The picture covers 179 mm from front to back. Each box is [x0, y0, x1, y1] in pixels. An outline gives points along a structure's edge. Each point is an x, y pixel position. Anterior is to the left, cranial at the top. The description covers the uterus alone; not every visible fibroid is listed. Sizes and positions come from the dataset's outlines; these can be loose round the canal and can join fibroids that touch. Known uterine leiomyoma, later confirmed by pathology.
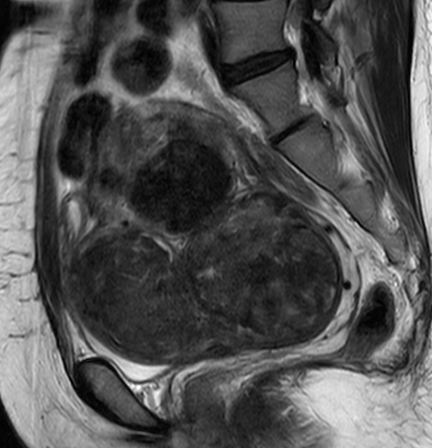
Pelvic MRI, sagittal T2-weighted image, close-up.
Findings: This image runs through the lateral part of the uterus. Four myomas are recorded on this image. Myoma 1: 6.6 x 5.4 cm. Myoma 2: 5.9 x 4.4 cm, intramural, reaching the serosa. Myoma 3: 4.5 x 3.6 cm, T2 hypointense to the myometrium. Myoma 4: 1.1 x 0.9 cm, T2 hypointense to the myometrium.
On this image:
- Whole uterus: box [69, 99, 344, 366]
- Myoma 1: box [187, 194, 336, 337]
- Myoma 2: box [76, 231, 196, 354]
- Myoma 3: box [129, 139, 233, 232]
- Myoma 4: box [99, 166, 118, 187]
Impression: Uterine myomas; the largest on this image measures 6.6 x 5.4 cm.